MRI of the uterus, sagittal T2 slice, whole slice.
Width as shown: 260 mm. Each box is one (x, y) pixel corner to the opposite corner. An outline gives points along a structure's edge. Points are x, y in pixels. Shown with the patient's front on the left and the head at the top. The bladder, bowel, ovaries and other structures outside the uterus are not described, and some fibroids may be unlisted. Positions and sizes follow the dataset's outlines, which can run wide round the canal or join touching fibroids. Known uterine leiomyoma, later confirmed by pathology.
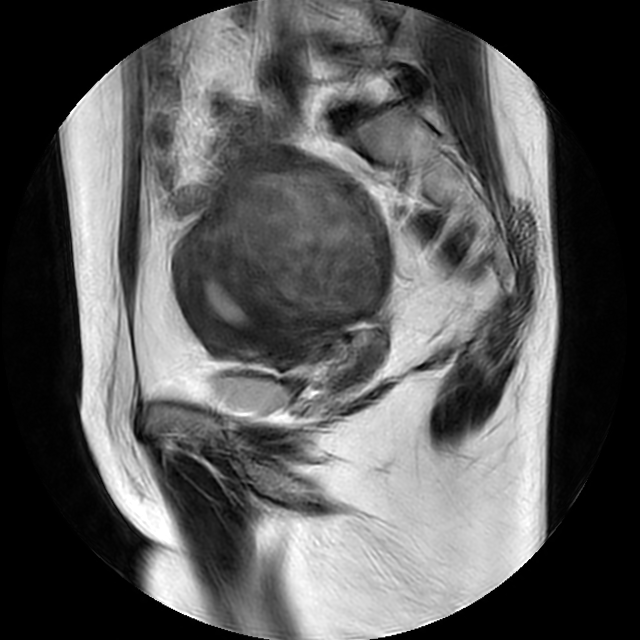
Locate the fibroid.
Box (230, 172) to (381, 311).
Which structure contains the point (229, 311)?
Endometrial canal.
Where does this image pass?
Level: through the endometrial canal.
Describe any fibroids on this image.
A 72 x 48 mm intramural fibroid is seen in the posterior body. It reaches the serosa. The distance from it to the endometrium is 15 mm. It has intermediate T2 signal.